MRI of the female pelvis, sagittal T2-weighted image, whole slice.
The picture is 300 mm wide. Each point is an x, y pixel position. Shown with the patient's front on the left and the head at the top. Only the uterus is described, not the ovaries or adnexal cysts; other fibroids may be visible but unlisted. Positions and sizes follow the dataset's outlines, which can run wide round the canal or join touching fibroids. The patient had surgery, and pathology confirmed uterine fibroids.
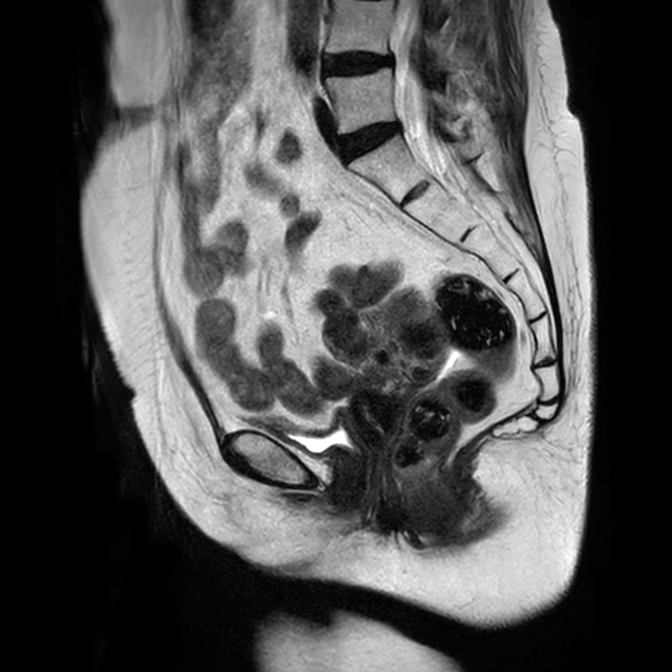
The slice passes through the cervix and its canal but beside the endometrium. This slice shows at least four leiomyomas. Leiomyoma 1: 2.6 x 1.7 cm, intramural/subserosal, T2 hypointense to the myometrium. Leiomyoma 2: 2.3 x 1.6 cm, intramural, T2 hypointense to the myometrium. Leiomyoma 3: 1.1 x 0.7 cm, intramural, T2 hypointense to the myometrium. Leiomyoma 4: 10 x 8 mm, intramural. Leiomyoma 1 lies mostly within the myometrium and has a subserosal part.
Positions:
- Myometrium: (387, 391)
- Endocervical canal (part 1): (367, 409)
- Endocervical canal (part 2): (401, 510)
- Leiomyoma 1: (342, 325)
- Leiomyoma 2: (419, 339)
- Leiomyoma 3: (419, 373)
- Leiomyoma 4: (381, 357)